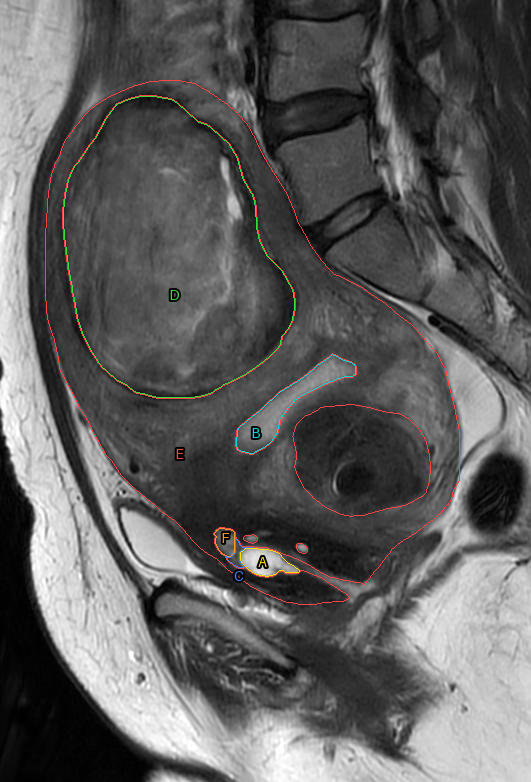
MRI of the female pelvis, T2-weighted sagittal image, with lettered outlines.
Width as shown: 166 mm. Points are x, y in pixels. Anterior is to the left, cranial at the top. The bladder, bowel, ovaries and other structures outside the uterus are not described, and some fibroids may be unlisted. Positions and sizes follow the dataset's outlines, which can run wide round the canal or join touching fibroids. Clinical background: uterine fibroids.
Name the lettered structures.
A: nabothian cyst
B: endometrial canal
C: endometrial canal
D: leiomyoma 1
E: myometrium and cervical stroma
F: nabothian cyst
This image runs along the endocervical canal and up the endometrial canal. In this plane the uterus measures 17.4 x 11.1 cm, leiomyomas included. At least two leiomyomas are seen. Leiomyoma 1 at (175, 295): 9.6 x 6.8 cm, intramural, reaching the serosa, heterogeneous T2 signal. Leiomyoma 2 at (354, 460): 4.6 x 3.6 cm, in the posterior body, T2 hypointense to the myometrium. At least four nabothian cysts are seen, the largest 2.0 cm.